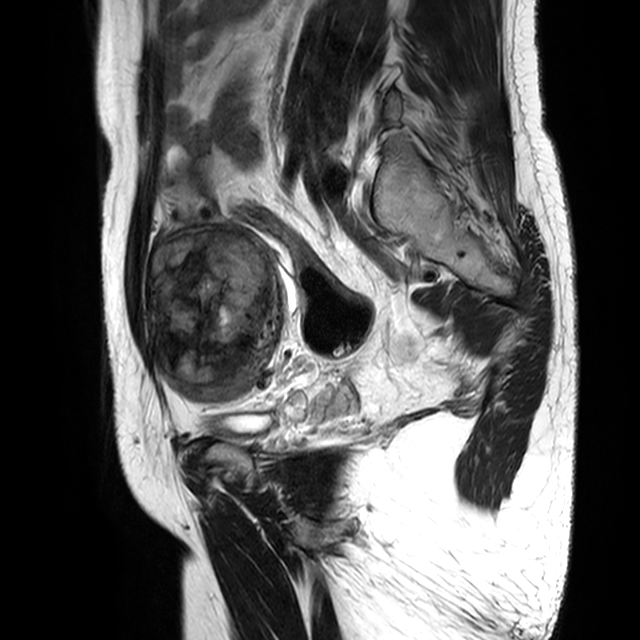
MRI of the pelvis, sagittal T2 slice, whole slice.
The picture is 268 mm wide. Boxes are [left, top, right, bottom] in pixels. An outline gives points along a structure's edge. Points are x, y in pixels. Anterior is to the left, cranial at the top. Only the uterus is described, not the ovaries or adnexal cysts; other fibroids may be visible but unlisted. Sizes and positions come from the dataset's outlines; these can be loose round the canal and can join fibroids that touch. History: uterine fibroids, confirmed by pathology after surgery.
This image runs through the lateral part of the uterus. There is a 6.7 x 5.5 cm intramural/subserosal fibroid. It lies mostly within the myometrium and has a subserosal part. It is heterogeneous on T2, with areas of lower and higher signal.